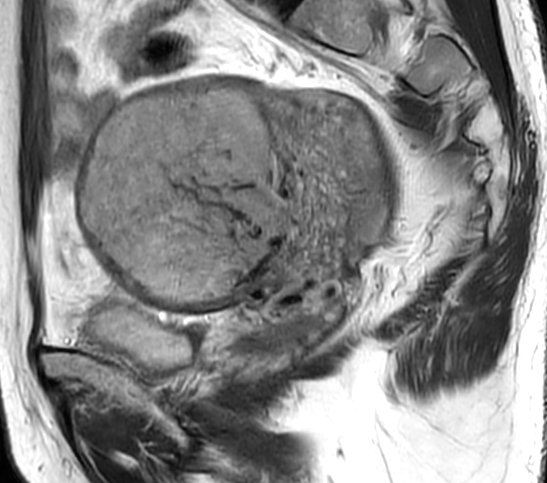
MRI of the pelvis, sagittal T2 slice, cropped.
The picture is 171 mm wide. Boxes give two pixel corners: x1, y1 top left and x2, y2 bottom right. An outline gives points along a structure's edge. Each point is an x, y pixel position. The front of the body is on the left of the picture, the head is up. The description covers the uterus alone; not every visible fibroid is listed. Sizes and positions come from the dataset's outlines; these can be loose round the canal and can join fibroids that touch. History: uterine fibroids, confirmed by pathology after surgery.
This image runs through the lateral part of the uterus. A 70 x 67 mm intramural/subserosal fibroid is seen. It lies mostly within the myometrium and has a subserosal part.